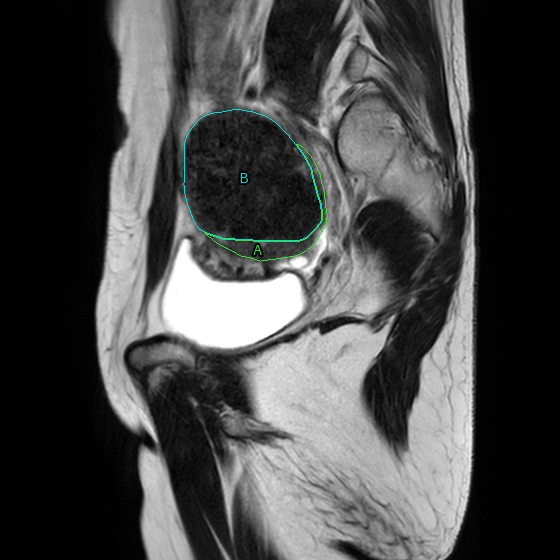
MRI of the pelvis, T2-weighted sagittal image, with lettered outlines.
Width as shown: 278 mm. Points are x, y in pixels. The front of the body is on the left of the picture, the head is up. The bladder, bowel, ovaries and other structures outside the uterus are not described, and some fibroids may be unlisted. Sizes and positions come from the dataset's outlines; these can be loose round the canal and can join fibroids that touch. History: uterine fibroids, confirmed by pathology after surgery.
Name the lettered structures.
A: myometrium
B: fibroid
This image runs through the lateral part of the uterus. An intramural/subserosal fibroid measures 80 x 66 mm. It is hypointense to the myometrium on T2.